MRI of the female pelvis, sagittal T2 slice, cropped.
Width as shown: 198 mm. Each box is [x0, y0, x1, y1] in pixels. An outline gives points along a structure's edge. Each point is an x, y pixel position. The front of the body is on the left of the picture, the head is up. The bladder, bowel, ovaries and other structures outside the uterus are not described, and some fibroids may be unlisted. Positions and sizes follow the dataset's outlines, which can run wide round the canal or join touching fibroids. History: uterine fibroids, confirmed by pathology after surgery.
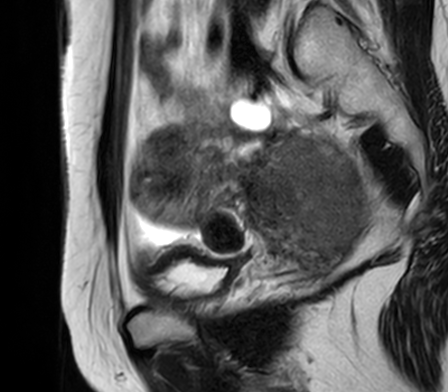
Level: through the edge of the endometrial canal. A 67 x 56 mm fibroid is seen in the posterior body. It is T2 isointense to the myometrium.